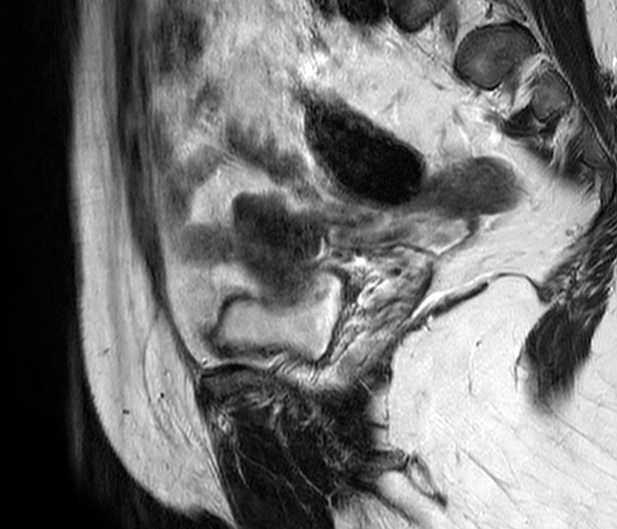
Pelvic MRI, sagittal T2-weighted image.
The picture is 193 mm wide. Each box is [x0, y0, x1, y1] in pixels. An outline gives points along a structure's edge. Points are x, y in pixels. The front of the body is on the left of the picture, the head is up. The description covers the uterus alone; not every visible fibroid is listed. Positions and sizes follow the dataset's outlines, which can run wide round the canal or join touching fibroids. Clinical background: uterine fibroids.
This image runs through a fibroid, away from the endometrium. There is a 33 x 24 mm fibroid. It is larger on neighboring slices.
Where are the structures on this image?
The fibroid occupies outline 244,193 272,198 302,220 309,243 309,267 297,282 284,287 259,286 244,269 234,237 235,198.